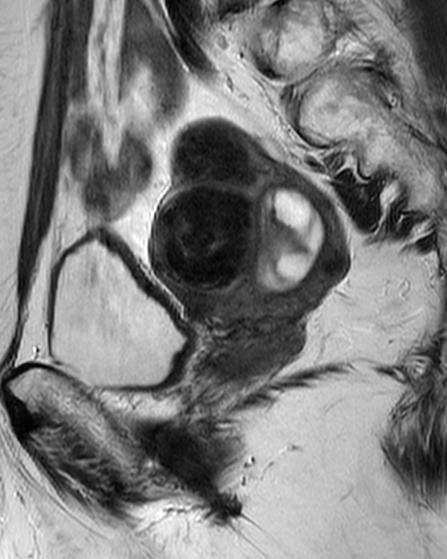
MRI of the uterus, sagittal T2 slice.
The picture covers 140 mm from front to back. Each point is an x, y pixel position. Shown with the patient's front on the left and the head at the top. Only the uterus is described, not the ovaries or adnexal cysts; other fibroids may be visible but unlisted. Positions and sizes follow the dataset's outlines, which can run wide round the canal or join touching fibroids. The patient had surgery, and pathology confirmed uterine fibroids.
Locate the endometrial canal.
(291, 231).
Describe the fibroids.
At least three leiomyomas are seen. Leiomyoma 1 at (205, 231): 33 x 29 mm, in the anterior body just above the isthmus, T2 hypointense to the myometrium. Leiomyoma 2 at (209, 150): 29 x 23 mm, intramural/subserosal, in the anterior fundus, T2 hypointense to the myometrium. Leiomyoma 3 at (334, 265): 8 x 6 mm, in the posterior body.
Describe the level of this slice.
The plane lies through the endometrial canal.